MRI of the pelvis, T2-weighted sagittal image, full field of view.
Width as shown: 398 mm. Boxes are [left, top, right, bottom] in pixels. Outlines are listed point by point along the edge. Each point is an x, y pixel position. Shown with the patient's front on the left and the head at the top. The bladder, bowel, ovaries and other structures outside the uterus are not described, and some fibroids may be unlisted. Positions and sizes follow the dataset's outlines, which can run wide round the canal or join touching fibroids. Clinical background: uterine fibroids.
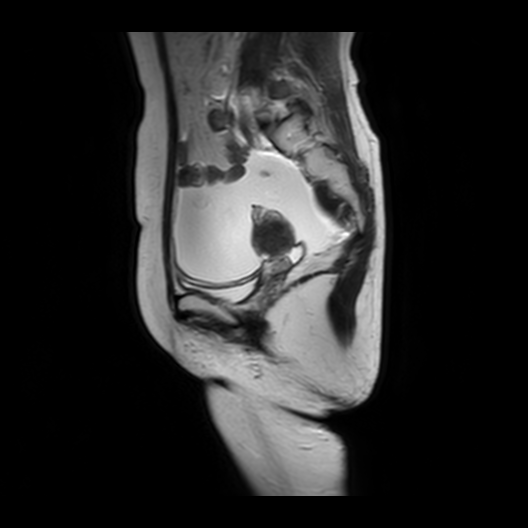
The slice passes through fibroid tissue at the edge of the uterus. A myoma measures 34 x 30 mm. It has heterogeneous T2 signal.